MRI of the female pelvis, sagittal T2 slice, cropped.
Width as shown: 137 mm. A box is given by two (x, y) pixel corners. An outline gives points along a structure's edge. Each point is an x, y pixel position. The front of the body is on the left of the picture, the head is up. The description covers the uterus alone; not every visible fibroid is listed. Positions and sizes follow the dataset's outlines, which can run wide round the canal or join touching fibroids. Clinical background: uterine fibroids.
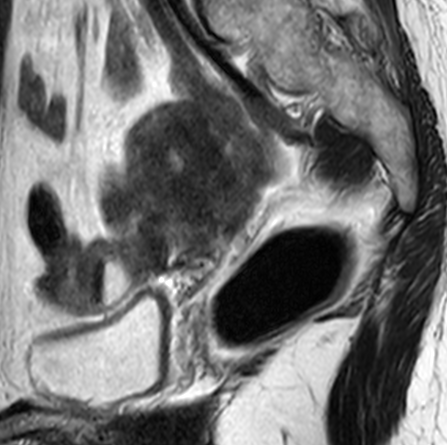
Level: through the myometrium, at the margin of the endometrial canal. This slice shows at least two leiomyomas. Leiomyoma 1: 18 x 12 mm, in the posterior uterine body. Leiomyoma 2: 16 x 14 mm, intramural/subserosal, at the posterior fundus.
The whole uterus lies at outline (208, 93) (229, 95) (263, 139) (268, 177) (251, 215) (226, 241) (166, 268) (126, 207) (126, 136) (155, 107).
Endometrial canal: box (164, 147)-(183, 172).
Leiomyoma 1 is seen at outline (243, 134) (256, 136) (267, 150) (265, 180) (252, 189) (241, 188) (232, 175) (229, 148) (230, 144).
Leiomyoma 2 lies at outline (208, 93) (229, 95) (238, 107) (240, 125) (230, 137) (215, 137) (196, 118) (196, 100).